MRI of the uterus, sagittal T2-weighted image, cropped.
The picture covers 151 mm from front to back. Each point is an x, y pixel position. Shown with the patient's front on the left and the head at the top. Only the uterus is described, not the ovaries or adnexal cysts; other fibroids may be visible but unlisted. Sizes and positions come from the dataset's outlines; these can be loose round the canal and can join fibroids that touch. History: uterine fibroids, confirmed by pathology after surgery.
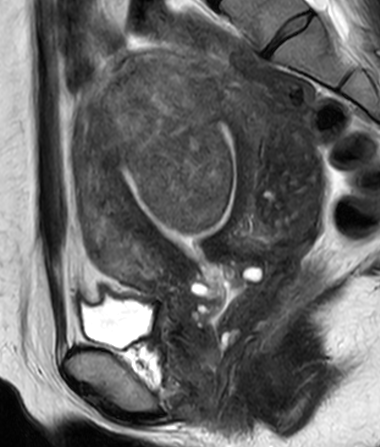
The slice passes along the endocervical canal and up the endometrial canal. In this plane the uterus measures 136 x 102 mm, fibroids included. At least two fibroids are seen. Fibroid 1: 71 x 41 mm, submucosal. Fibroid 2: 42 x 26 mm, intramural, reaching the serosa. There are nabothian cysts, up to 9 mm.
Myometrium: (121, 242).
Endocervical canal: (219, 298).
Fibroid 1: (181, 165).
Fibroid 2 lies at (287, 175).
Nabothian cyst 1: (254, 274).
Nabothian cyst 2 lies at (199, 290).
Nabothian cyst 3: (225, 337).
Nabothian cyst 4: (202, 308).
Nabothian cyst 5 lies at (194, 314).
Nabothian cyst 6 is seen at (199, 325).
Nabothian cyst 7 lies at (226, 283).